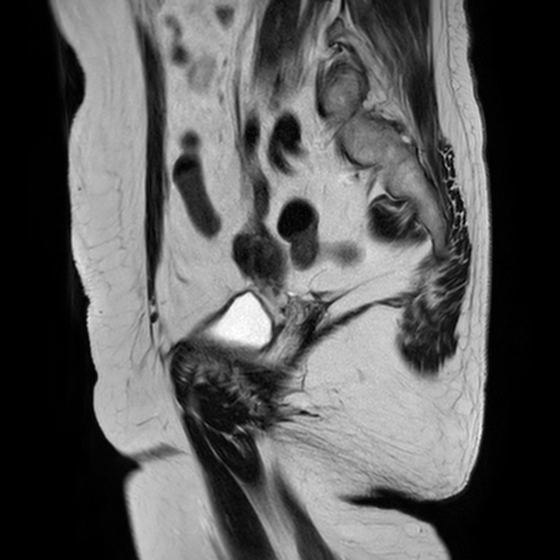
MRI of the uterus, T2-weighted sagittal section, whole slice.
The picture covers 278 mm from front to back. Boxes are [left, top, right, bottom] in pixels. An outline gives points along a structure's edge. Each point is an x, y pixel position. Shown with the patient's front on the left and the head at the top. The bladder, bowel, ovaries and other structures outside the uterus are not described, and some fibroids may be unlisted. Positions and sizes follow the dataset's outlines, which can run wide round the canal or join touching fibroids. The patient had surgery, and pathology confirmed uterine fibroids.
Level: through the lateral part of the uterus, away from the endometrium.
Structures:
- Whole uterus: outline 250,229 263,229 283,246 285,264 283,272 277,277 267,280 253,278 236,263 233,240 238,233